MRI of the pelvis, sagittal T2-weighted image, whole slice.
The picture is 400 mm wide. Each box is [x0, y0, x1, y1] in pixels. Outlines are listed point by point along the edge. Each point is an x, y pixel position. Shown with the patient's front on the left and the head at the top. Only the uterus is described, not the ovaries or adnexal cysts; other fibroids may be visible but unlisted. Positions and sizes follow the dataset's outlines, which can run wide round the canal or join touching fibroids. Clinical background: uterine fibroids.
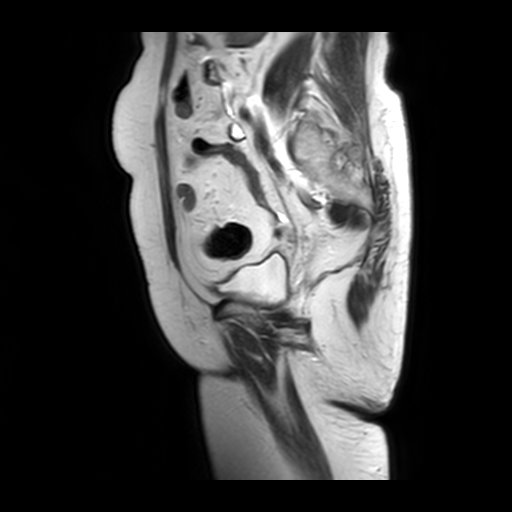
Level: through a fibroid, away from the endometrium. A leiomyoma at (277, 232) measures 8 x 6 mm.